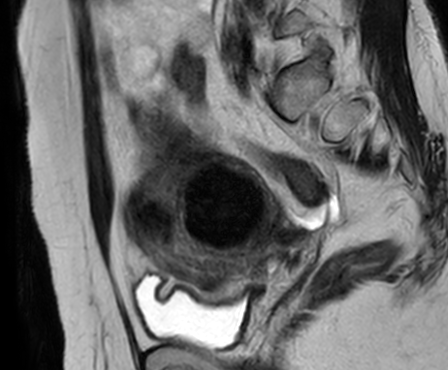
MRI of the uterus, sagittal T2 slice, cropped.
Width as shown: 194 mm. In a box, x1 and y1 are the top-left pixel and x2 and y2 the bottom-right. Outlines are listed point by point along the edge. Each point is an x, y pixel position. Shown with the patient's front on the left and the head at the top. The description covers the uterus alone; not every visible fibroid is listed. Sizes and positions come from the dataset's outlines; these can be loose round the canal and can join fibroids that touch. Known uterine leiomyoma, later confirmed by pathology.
This image runs through the lateral part of the uterus. At least three myomas are seen. Myoma 1: 39 x 37 mm, intramural, T2 hypointense to the myometrium. Myoma 2: 26 x 15 mm, T2 hypointense to the myometrium. Myoma 3: 6 x 4 mm.
The whole uterus is seen at box x1=125 y1=100 x2=309 y2=292.
Myoma 1 occupies box x1=182 y1=163 x2=264 y2=250.
Myoma 2 occupies box x1=129 y1=190 x2=175 y2=242.
Myoma 3 is seen at box x1=201 y1=282 x2=215 y2=290.